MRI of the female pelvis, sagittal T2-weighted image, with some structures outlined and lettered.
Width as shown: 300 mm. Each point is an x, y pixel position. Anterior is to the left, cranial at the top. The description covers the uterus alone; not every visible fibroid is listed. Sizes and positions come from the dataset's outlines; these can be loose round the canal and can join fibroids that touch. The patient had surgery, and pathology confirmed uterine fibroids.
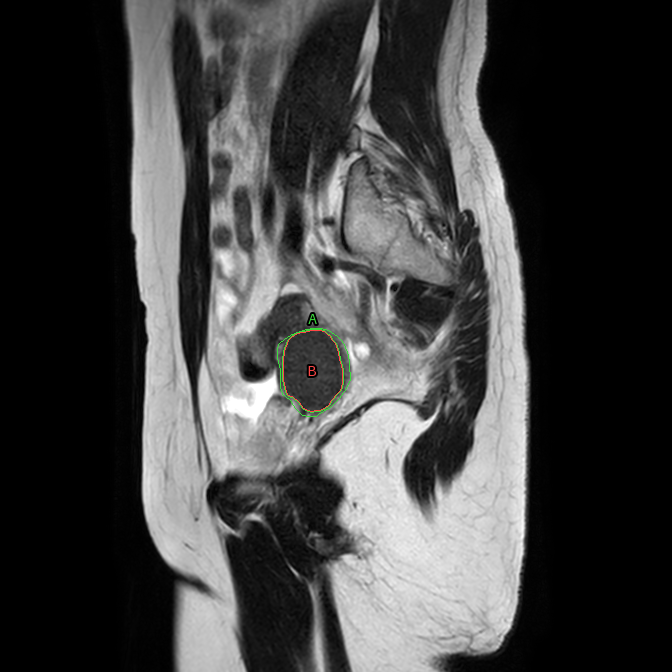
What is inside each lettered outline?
A: myometrium
B: fibroid
The plane lies through the lateral part of the uterus, away from the endometrium. A 37 x 28 mm fibroid is seen. It is T2 isointense to the myometrium.